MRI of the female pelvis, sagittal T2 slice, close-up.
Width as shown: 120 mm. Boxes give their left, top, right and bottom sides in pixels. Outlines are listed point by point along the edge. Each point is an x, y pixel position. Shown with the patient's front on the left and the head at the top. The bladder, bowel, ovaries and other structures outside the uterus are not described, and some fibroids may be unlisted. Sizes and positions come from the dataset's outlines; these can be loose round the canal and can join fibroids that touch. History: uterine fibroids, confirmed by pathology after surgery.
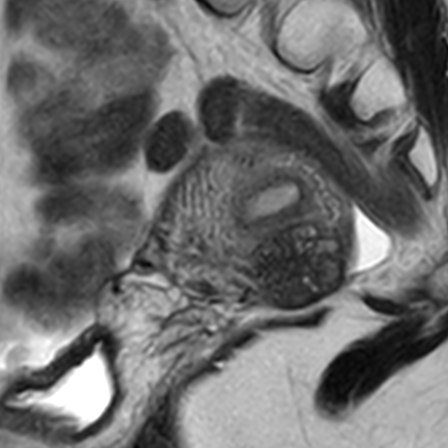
Level: through the endometrial canal. An intramural/subserosal fibroid high in the posterior body, near the fundus measures 2.5 x 2.2 cm. It is T2 hypointense to the myometrium.
Whole uterus: box left=135, top=140, right=357, bottom=307.
The endometrium occupies box left=247, top=183, right=296, bottom=216.
Fibroid: box left=260, top=222, right=346, bottom=304.